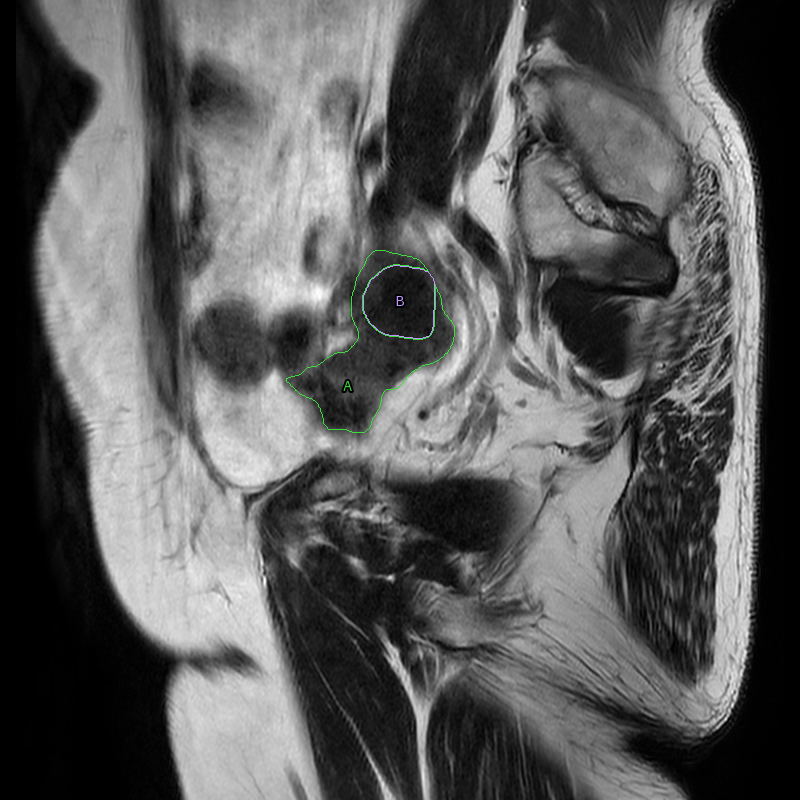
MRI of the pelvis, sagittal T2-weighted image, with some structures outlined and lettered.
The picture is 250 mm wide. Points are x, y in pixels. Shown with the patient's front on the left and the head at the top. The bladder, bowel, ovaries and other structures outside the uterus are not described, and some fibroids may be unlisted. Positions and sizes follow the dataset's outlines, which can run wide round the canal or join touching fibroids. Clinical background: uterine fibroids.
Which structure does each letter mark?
A: myometrium
B: fibroid
The plane lies through the lateral part of the uterus. A 2.5 x 2.4 cm fibroid is seen at (400, 301). On T2 it is hypointense relative to the myometrium.